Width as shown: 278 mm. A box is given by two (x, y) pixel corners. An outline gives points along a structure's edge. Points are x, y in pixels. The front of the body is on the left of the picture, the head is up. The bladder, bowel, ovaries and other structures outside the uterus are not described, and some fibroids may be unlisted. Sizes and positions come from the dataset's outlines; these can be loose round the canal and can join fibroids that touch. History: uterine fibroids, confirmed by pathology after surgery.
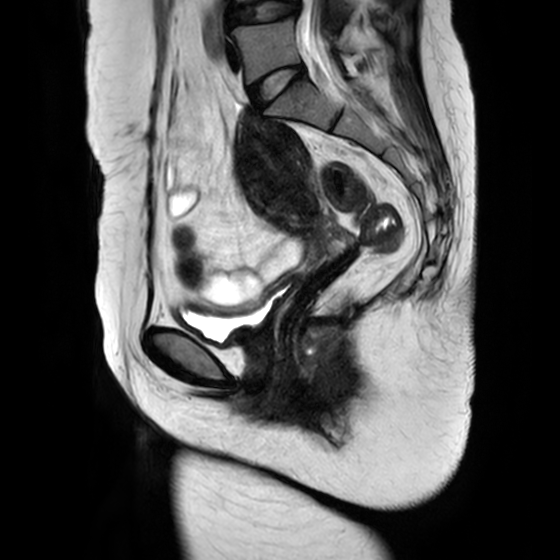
Pelvic MRI, sagittal T2-weighted image, whole slice.
The slice passes through the endometrial canal. This slice shows at least two fibroids. Fibroid 1: 14 x 6 mm, intramural/subserosal, high in the posterior body, near the fundus, T2 hypointense to the myometrium. Fibroid 2: 9 x 7 mm.
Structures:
- Uterus: box (233, 108)-(333, 241)
- Endometrium: outline (254, 141) (256, 141) (264, 150) (272, 162) (274, 170) (265, 162) (257, 151)
- Fibroid 1: box (276, 125)-(297, 144)
- Fibroid 2: box (249, 153)-(264, 169)